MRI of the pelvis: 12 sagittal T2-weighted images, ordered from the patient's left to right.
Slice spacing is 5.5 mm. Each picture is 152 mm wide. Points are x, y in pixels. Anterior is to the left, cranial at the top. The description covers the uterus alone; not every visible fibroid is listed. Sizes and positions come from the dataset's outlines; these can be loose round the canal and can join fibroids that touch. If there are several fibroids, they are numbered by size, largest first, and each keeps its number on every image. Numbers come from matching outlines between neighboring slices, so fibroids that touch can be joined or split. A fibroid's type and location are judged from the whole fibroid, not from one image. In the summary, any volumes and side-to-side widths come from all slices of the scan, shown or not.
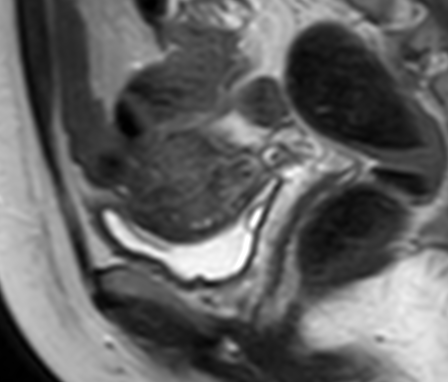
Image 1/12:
The plane lies through the left lateral part of the uterus, away from the endometrium.
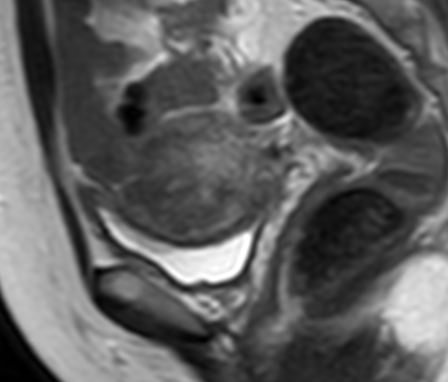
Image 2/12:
Level: through the edge of the endometrial canal.
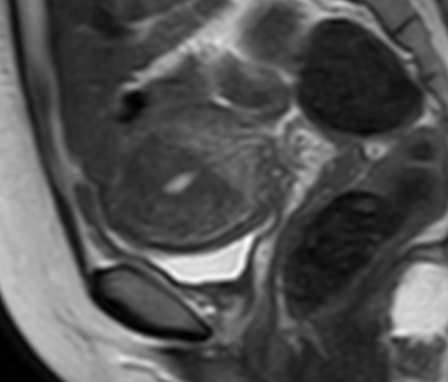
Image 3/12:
The plane lies through the body of the uterus and its endometrium.
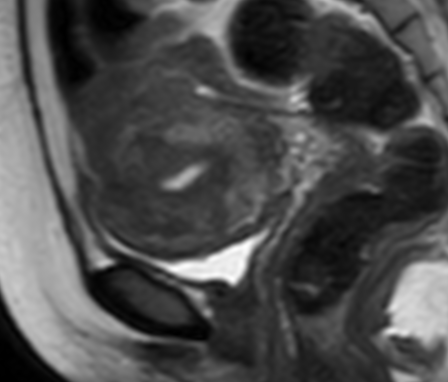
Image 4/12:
The plane lies through the endometrial canal.
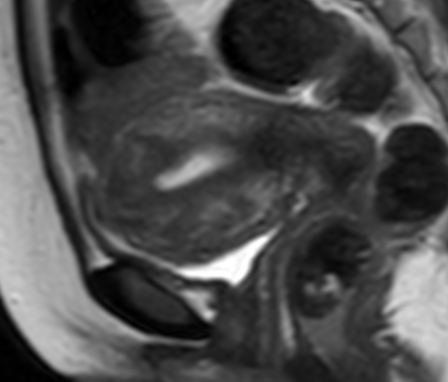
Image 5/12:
Level: through the body of the uterus and its endometrium.
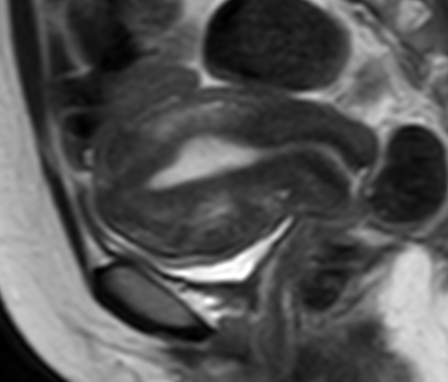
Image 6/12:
Level: through the endometrial and endocervical canals. One leiomyoma is recorded on this image. Leiomyoma 2 at (123, 145): 1.6 x 0.8 cm, intramural, at the posterior fundus, T2 hypointense to the myometrium. Endometrial thickness is about 13 mm here.
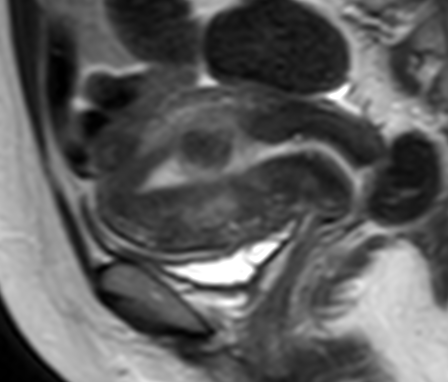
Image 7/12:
The plane lies along the endocervical canal and up the endometrial canal. This slice shows at least two leiomyomas. Leiomyoma 1 at (203, 152): 2.0 x 1.6 cm, in the right lateral uterine body. Leiomyoma 2 at (114, 150): 1.8 x 1.3 cm, intramural, in the posterior fundus, T2 hypointense to the myometrium.
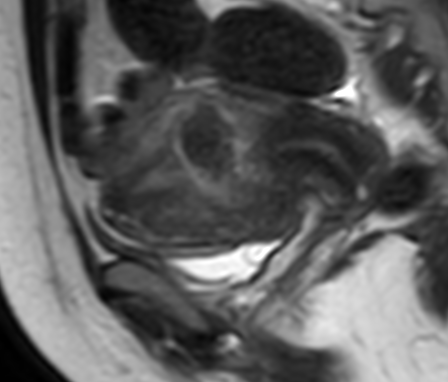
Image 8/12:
This image runs through the endometrial and endocervical canals. At least one leiomyoma is seen. Leiomyoma 1 at (210, 141): 2.5 x 2.1 cm, in the right lateral body. A 4 mm nabothian cyst is seen.
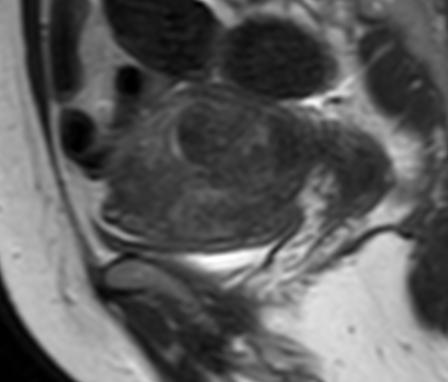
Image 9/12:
Level: through the right lateral part of the uterus, away from the endometrium. At least one leiomyoma is seen. Leiomyoma 1 at (203, 136): 2.6 x 2.2 cm, in the right lateral uterine body.
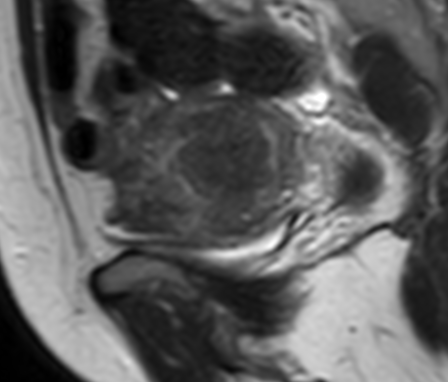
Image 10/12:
This image runs through the right lateral part of the uterus, away from the endometrium. One leiomyoma is recorded on this image. Leiomyoma 1 at (225, 156): 4.3 x 3.4 cm, in the right lateral uterine body, T2 hypointense to the myometrium.
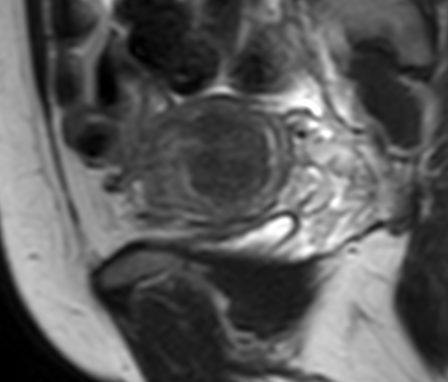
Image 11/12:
The plane lies through the right lateral part of the uterus. One leiomyoma is recorded on this image. Leiomyoma 1 at (225, 158): 3.4 x 3.2 cm, in the right lateral body, T2 hypointense to the myometrium.
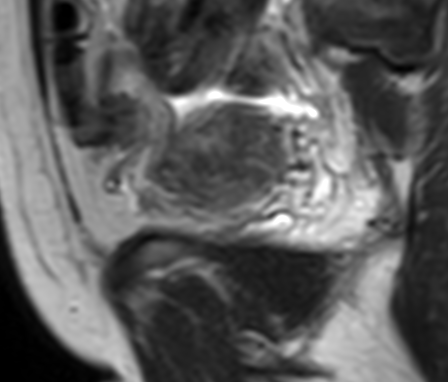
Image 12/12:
The plane lies through the right lateral part of the uterus, away from the endometrium.
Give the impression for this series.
Anteverted uterus. Uterine size with any fibroids: about 10.1 x 5.5 x 6.6 cm, 180 mL. There are at least two leiomyomas. Leiomyoma 1, the largest (image 10): 4.3 x 3.4 x 2.8 cm, in the right lateral body, T2 hypointense to the myometrium. Leiomyoma 2 (image 7): 1.8 x 1.3 cm, intramural, in the posterior fundus, T2 hypointense to the myometrium. Total leiomyoma volume is about 17 mL. One nabothian cyst of 4 mm. The diagnosis of leiomyoma was confirmed by pathology.